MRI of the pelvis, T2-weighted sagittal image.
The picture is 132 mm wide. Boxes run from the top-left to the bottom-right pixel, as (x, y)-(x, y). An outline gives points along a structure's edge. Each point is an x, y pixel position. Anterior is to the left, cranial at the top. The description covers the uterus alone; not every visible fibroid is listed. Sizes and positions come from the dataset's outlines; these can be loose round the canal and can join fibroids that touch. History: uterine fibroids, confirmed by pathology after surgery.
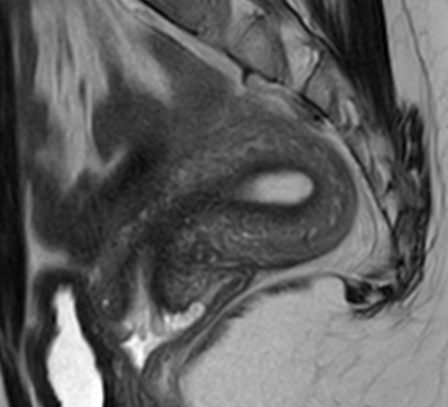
Level: through the endometrial and endocervical canals. The uterus lies retroverted.
Uterus with any fibroids: box (86, 120)-(349, 332).
Endometrial canal: box (237, 173)-(312, 204).
Endocervical canal: box (123, 256)-(164, 329).